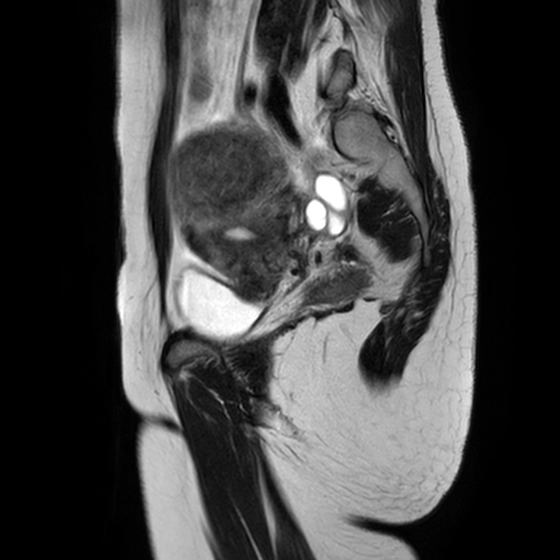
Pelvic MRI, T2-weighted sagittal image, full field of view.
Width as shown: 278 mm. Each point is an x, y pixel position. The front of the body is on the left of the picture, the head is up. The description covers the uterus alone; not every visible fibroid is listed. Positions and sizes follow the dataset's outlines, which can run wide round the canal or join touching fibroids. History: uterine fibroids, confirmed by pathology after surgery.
This image runs through the endometrial canal. Two leiomyomas are recorded on this image. Leiomyoma 1 at (224, 169): 6.0 x 4.6 cm, in the posterior body and fundus, T2 isointense to the myometrium. Leiomyoma 2 at (254, 287): 2.5 x 1.3 cm, subserosal, off the anterior body.